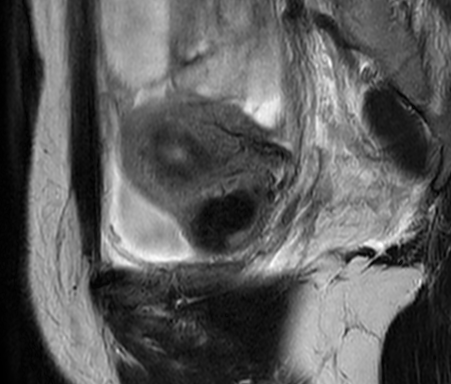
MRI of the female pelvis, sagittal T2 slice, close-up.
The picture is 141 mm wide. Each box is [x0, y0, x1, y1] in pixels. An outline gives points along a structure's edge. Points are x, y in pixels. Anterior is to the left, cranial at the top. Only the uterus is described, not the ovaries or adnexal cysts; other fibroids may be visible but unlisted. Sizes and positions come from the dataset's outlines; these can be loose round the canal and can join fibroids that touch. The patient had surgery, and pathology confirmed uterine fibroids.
This image runs through the body of the uterus and its endometrium. There is a 2.6 x 1.9 cm intramural fibroid in the anterior body just above the isthmus at (209, 222). On T2 it is hypointense relative to the myometrium.